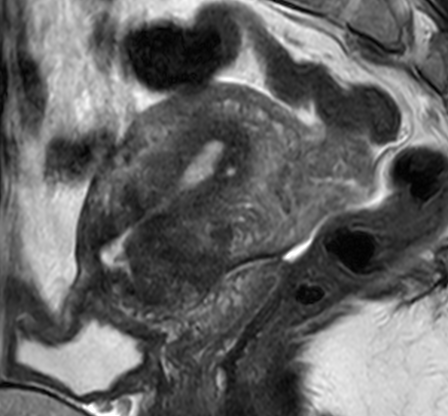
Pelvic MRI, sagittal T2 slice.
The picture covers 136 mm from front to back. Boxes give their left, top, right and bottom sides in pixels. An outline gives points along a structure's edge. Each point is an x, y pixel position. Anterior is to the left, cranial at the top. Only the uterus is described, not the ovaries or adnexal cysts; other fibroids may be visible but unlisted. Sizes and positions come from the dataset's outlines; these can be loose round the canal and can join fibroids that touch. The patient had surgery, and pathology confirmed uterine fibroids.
The slice passes through the endometrial canal. A myoma in the posterior fundus measures 3.2 x 2.6 cm. It is T2 isointense to the myometrium. The endometrium is about 6 mm thick on this image.
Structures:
- Uterus with any fibroids: box left=74, top=85, right=377, bottom=346
- Endometrium: outline (213, 140) (219, 140) (223, 145) (222, 152) (213, 164) (212, 173) (195, 185) (185, 188) (167, 209) (151, 215) (121, 240) (122, 255) (130, 268) (131, 280) (122, 268) (104, 267) (100, 259) (101, 247) (134, 225) (149, 209) (164, 200) (183, 179) (191, 158) (204, 145)
- Myoma: box left=275, top=132, right=377, bottom=222